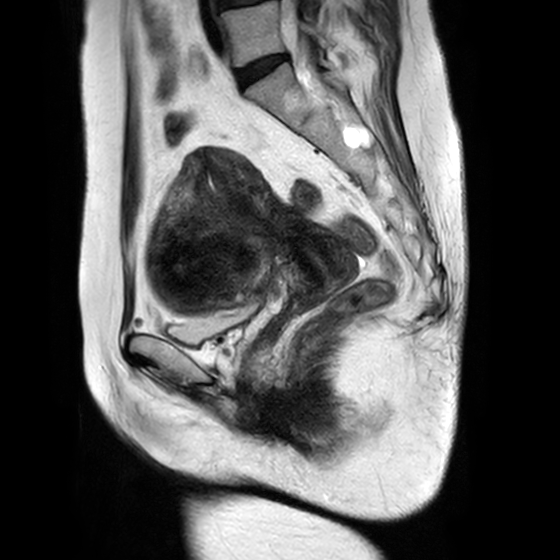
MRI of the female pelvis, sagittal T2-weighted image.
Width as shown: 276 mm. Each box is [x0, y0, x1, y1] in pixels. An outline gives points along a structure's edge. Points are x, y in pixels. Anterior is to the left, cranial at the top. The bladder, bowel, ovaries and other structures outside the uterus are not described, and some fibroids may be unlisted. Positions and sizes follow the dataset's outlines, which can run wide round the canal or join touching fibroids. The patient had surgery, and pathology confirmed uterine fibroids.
Findings: The plane lies through the endocervical canal and the edge of the endometrial canal. This slice shows at least two fibroids. Fibroid 1: 58 x 41 mm, heterogeneous T2 signal. Fibroid 2: 7 x 6 mm, intramural. Fibroid 1 is larger on neighboring slices.
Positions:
- Whole uterus: outline 205,146 228,149 255,166 283,204 329,231 350,252 352,274 335,287 303,299 278,274 257,301 220,308 210,315 174,315 164,308 154,297 146,274 147,235 183,162
- Endocervical canal: outline 308,252 315,254 324,261 328,274 332,280 331,286 327,284 326,277 322,268
- Endometrial canal: outline 209,172 210,179 212,182 212,184 214,188 213,188 211,186 210,182 209,181
- Fibroid 1: outline 196,229 236,229 266,236 270,261 250,291 232,301 195,306 182,305 163,291 155,267 156,250
- Fibroid 2: box [248, 184, 261, 195]
Impression: Multiple uterine fibroids, the largest 58 x 41 mm in this plane.